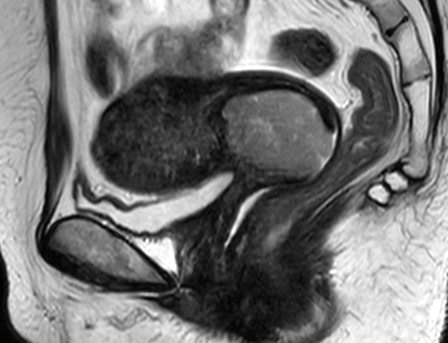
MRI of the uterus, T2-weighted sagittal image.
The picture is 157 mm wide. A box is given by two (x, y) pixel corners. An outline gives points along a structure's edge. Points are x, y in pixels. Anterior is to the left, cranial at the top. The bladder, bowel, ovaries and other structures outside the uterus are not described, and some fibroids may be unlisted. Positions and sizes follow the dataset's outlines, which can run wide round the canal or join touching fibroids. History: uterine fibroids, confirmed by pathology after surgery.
Level: through the lateral part of the uterus, away from the endometrium. A fibroid measures 41 x 29 mm. It is of intermediate signal on T2.
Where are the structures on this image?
The uterus with any fibroids occupies box (91, 71)-(334, 191).
The fibroid is seen at box (223, 90)-(331, 175).